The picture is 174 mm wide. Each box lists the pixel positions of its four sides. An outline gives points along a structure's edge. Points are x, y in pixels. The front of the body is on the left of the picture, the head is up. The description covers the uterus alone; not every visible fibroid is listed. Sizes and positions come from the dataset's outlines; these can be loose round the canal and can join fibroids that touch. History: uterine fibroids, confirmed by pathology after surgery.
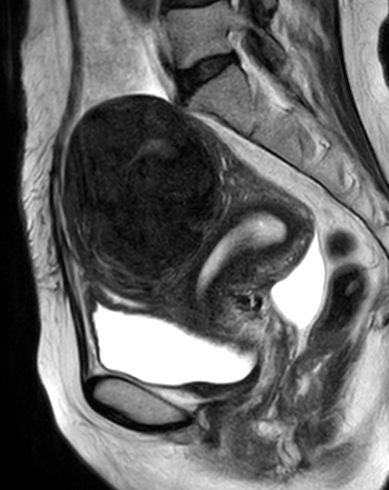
MRI of the pelvis, sagittal T2-weighted image, cropped.
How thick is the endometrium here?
The endometrium is about 12 mm thick on this image.
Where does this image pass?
The plane lies through the body of the uterus and its endometrium.
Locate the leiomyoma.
Box left=63, top=95, right=223, bottom=290.
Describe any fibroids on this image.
There is an 88 x 72 mm intramural/subserosal leiomyoma. It lies mostly within the myometrium and has a subserosal part. It is T2 hypointense to the myometrium.
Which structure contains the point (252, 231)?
Endometrium.